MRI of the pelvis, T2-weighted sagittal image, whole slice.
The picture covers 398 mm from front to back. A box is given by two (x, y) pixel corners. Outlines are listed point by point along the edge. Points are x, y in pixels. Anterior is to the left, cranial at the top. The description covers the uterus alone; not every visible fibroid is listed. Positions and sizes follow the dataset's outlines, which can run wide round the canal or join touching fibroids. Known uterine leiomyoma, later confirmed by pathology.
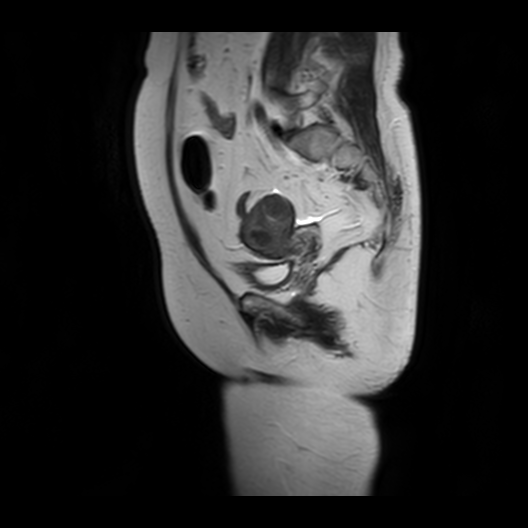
The plane lies through the lateral part of the uterus. Two fibroids are recorded on this image. Fibroid 1: 23 x 20 mm, intramural/subserosal, T2 isointense to the myometrium. Fibroid 2: 21 x 17 mm, intramural. Fibroid 1 lies mostly within the myometrium and has a subserosal part.
Structures:
- Uterus: outline (272, 193) (288, 200) (292, 209) (292, 245) (282, 257) (268, 257) (252, 251) (241, 236) (242, 223) (252, 206)
- Fibroid 1: outline (272, 193) (276, 193) (284, 197) (288, 203) (288, 214) (279, 220) (273, 220) (268, 217) (263, 209) (262, 202) (264, 196)
- Fibroid 2: outline (256, 227) (260, 227) (264, 229) (270, 236) (269, 243) (262, 248) (253, 247) (248, 243) (245, 237) (246, 229)